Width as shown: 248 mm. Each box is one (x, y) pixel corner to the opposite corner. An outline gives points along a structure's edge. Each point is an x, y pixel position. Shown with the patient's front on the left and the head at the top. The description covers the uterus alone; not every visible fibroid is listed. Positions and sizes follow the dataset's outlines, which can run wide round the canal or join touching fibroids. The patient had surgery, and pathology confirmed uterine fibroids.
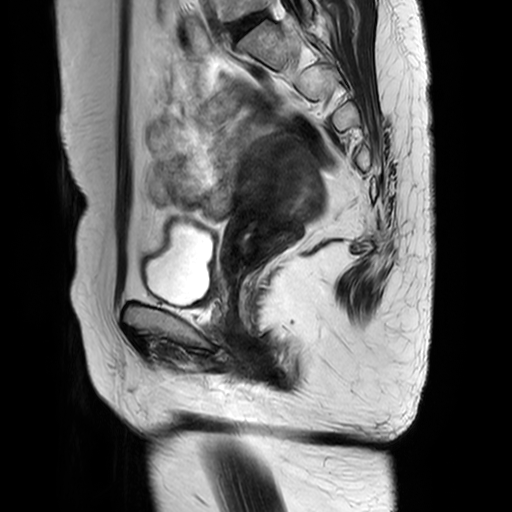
Pelvic MRI, T2-weighted sagittal image.
The slice passes through the endocervical canal, with the endometrium out of plane. A 4 mm nabothian cyst is seen.
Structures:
- Uterus with any fibroids: outline 262,135 292,135 307,147 320,166 323,208 312,218 281,226 270,237 262,259 231,273 220,266 238,177 248,145
- Endocervical canal: outline 256,221 257,227 247,242 245,265 241,268 239,240 250,224
- Nabothian cyst: box (245, 233) to (250, 239)